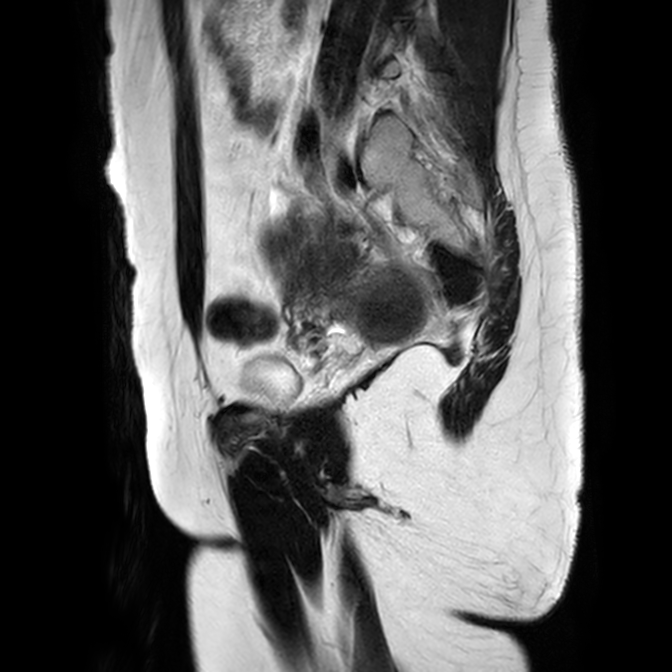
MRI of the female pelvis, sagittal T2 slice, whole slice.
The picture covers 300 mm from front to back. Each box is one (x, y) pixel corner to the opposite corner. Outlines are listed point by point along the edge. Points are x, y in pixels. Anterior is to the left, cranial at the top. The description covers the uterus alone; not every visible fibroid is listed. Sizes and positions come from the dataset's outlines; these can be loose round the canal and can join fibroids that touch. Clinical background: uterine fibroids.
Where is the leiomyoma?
Box (356, 282) to (422, 342).
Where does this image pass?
The slice passes through the lateral part of the uterus, away from the endometrium.
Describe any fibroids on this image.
A 3.2 x 2.6 cm leiomyoma is seen. This slice cuts it off-center. It is T2 hypointense to the myometrium.